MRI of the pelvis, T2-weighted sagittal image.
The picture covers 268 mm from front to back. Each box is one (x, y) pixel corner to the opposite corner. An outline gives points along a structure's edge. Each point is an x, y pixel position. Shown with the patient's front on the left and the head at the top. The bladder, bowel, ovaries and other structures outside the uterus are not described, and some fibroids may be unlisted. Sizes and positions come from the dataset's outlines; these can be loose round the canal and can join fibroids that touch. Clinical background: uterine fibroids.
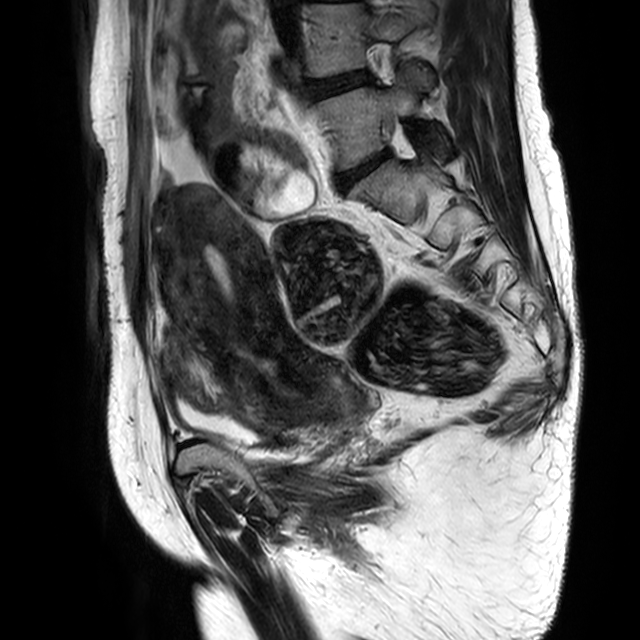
Level: through the endometrial canal. Endometrial thickness is about 6 mm here.
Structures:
- Uterus with any fibroids: box (153, 184) to (364, 429)
- Endometrial canal (part 1): outline 208,245 218,251 226,261 233,301 230,301 225,296 219,281 205,258 204,250
- Endometrial canal (part 2): outline 238,346 254,357 273,361 277,377 294,394 288,395 274,386 251,361 237,354